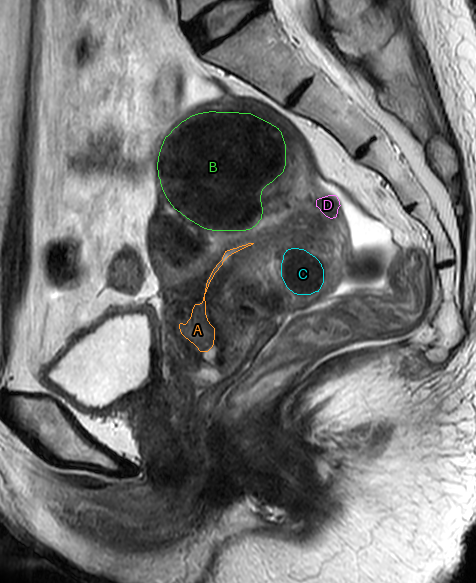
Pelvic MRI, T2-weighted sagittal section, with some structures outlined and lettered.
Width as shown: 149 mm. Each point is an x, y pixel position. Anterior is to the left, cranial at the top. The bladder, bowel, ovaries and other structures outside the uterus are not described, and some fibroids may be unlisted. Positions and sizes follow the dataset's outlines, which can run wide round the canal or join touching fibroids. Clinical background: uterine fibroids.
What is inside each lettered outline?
A: endometrial and endocervical canal
B: leiomyoma 1
C: leiomyoma 3
D: leiomyoma 4
The plane lies through the endometrial and endocervical canals. Retroverted uterus. At least four leiomyomas are seen. Leiomyoma 1 at (213, 167): 42 x 40 mm, intramural, in the anterior body, reaching the serosa, T2 hypointense to the myometrium. Leiomyoma 2 at (178, 247): 20 x 14 mm, intramural/subserosal, at the anterior isthmus, T2 hypointense to the myometrium. Leiomyoma 3 at (303, 274): 17 x 13 mm, in the posterior body, T2 hypointense to the myometrium. Leiomyoma 4 at (328, 205): 8 x 7 mm, intramural/subserosal, at the fundus. The distance from leiomyoma 1 to the endometrium is 4 mm. A 5 mm nabothian cyst is seen.